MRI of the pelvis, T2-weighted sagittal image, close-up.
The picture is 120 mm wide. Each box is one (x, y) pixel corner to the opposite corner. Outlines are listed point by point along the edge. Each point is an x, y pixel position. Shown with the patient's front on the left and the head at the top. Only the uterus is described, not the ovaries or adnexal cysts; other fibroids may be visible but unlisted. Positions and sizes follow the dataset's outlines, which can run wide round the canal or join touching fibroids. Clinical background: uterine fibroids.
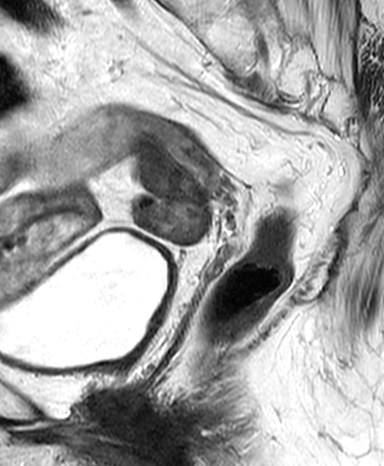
The slice passes through the lateral part of the uterus, away from the endometrium.
The whole uterus is seen at outline 166,132 183,132 200,147 230,185 231,203 204,187 187,165 168,151.